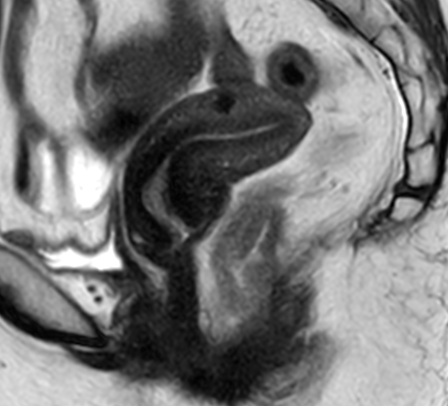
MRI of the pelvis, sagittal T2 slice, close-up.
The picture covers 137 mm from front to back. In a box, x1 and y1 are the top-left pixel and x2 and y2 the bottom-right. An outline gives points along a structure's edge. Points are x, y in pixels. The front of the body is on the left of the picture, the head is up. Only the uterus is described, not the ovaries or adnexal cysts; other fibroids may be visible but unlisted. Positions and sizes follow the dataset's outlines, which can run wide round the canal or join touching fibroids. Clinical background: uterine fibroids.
The plane lies along the endocervical canal and up the endometrial canal. The uterus is retroverted. There is a 7 x 6 mm intramural myoma in the anterior uterine body at (223, 102).